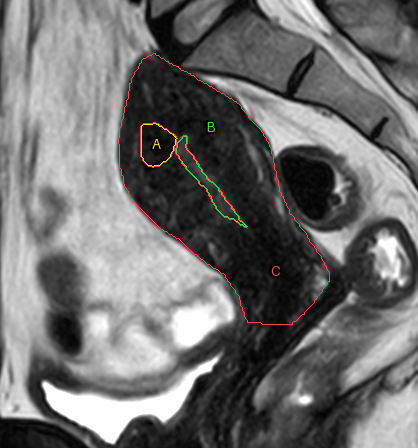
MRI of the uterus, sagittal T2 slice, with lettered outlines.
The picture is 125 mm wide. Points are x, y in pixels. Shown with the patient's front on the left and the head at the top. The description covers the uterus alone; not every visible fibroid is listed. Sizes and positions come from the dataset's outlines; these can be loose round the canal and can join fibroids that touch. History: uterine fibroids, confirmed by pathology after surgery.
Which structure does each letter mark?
A: fibroid
B: endometrium
C: myometrium
Level: through the body of the uterus and its endometrium. A 13 x 11 mm fibroid is seen at the anterior fundus at (156, 143).